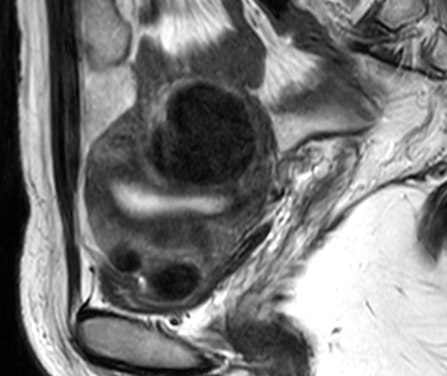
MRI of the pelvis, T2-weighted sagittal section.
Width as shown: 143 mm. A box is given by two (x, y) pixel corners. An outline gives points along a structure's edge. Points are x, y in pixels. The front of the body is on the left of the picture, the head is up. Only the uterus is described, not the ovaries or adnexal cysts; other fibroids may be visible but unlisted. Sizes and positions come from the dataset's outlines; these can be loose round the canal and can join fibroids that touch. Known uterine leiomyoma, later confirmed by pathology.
Level: through the endometrial canal. At least four myomas are seen. Myoma 1: 36 x 35 mm, in the posterior body just above the isthmus. Myoma 2: 16 x 12 mm, intramural/subserosal, in the anterior uterine body. Myoma 3: 19 x 10 mm, in the anterior uterine body. Myoma 4: 10 x 8 mm, intramural/subserosal, in the anterior body. All are T2 hypointense to the myometrium. Endometrial thickness is about 8 mm here.
Uterus with any fibroids: outline (179, 78) (235, 81) (261, 102) (279, 146) (278, 187) (266, 214) (208, 278) (184, 298) (163, 298) (149, 281) (119, 269) (97, 243) (87, 216) (84, 161) (90, 143) (125, 108).
Endometrial canal: outline (109, 179) (143, 184) (157, 193) (225, 194) (229, 205) (214, 214) (175, 210) (135, 219) (117, 204).
Myoma 1 occupies outline (191, 84) (219, 85) (240, 99) (255, 137) (252, 161) (241, 178) (199, 184) (167, 178) (155, 169) (152, 129) (169, 116) (169, 99).
Myoma 2: outline (170, 264) (191, 264) (199, 269) (201, 282) (184, 298) (163, 298) (153, 285) (153, 276).
Myoma 3 is seen at outline (176, 225) (201, 225) (210, 231) (210, 241) (187, 248) (166, 248) (153, 245) (155, 232) (160, 228).
Myoma 4: box (112, 246)-(139, 272).